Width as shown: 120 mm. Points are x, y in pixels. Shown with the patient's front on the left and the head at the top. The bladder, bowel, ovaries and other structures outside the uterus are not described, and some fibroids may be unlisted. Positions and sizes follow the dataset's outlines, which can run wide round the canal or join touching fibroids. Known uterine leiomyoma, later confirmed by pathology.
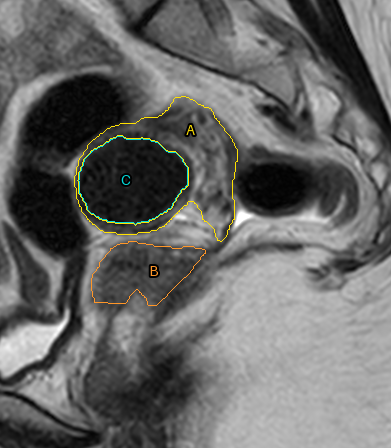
Pelvic MRI, T2-weighted sagittal section, with lettered outlines.
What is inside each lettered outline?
A: myometrium
B: myometrium
C: fibroid
Level: through the lateral part of the uterus, away from the endometrium. There is a 3.4 x 2.8 cm intramural/subserosal fibroid. It bulges the serosal contour. It is hypointense to the myometrium on T2.